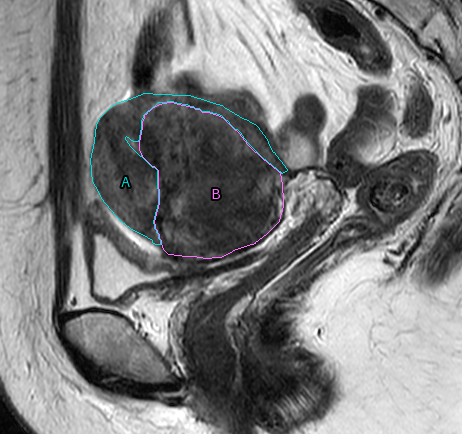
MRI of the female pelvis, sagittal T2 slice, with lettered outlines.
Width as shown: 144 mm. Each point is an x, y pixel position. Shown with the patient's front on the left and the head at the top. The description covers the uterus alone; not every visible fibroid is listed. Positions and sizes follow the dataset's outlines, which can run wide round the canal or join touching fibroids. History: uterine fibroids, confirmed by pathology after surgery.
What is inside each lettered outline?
A: myometrium
B: fibroid
The slice passes through the myometrium, at the margin of the endometrial canal. There is a 54 x 44 mm intramural/subserosal fibroid.